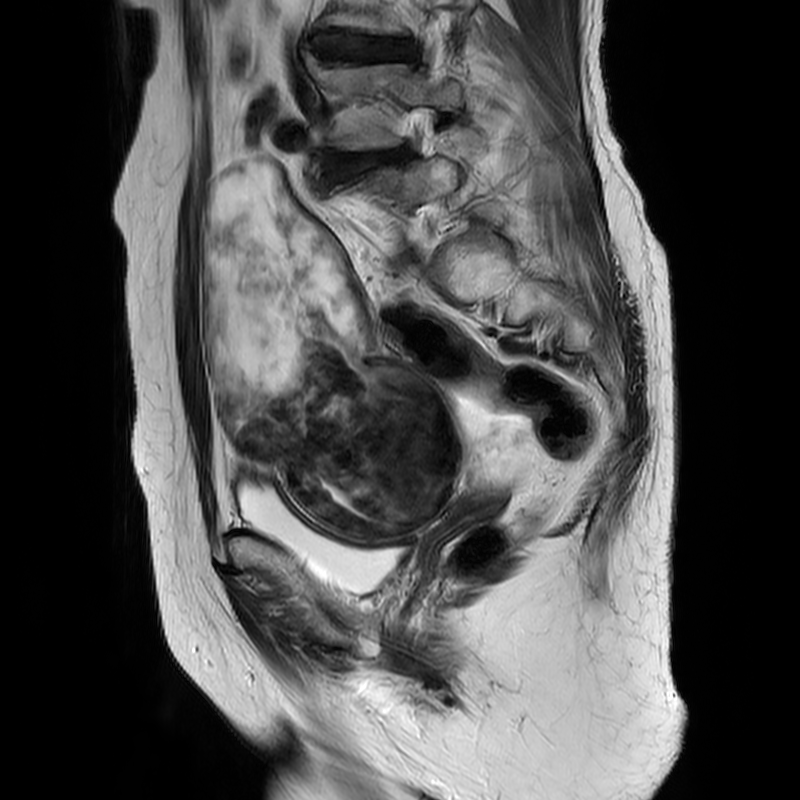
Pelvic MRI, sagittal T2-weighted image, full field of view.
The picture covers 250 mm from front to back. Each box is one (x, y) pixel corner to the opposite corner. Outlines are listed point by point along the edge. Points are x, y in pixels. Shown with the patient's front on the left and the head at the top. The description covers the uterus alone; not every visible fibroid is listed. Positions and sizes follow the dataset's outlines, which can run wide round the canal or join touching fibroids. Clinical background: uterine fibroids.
Level: through a fibroid, away from the endometrium. There is a 132 x 69 mm fibroid. It has heterogeneous T2 signal.